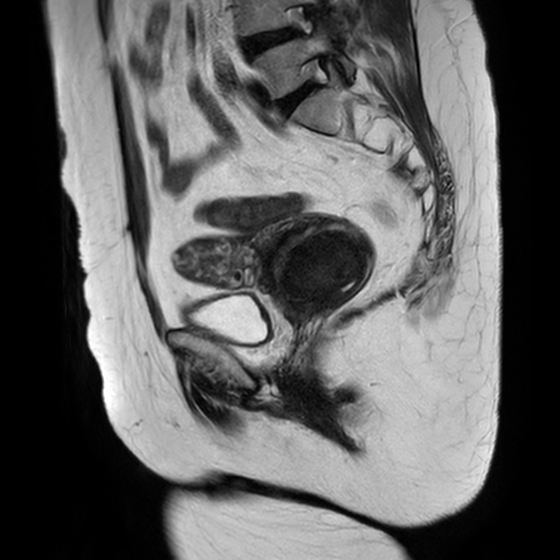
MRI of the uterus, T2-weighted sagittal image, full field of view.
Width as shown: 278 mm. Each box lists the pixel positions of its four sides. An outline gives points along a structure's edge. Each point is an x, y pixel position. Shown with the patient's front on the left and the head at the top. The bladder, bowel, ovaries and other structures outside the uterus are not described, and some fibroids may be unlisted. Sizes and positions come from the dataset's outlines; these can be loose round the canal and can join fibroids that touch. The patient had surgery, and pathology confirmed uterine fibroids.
The slice passes through the lateral part of the uterus. A 44 x 34 mm fibroid is seen. On T2 it is hypointense relative to the myometrium.